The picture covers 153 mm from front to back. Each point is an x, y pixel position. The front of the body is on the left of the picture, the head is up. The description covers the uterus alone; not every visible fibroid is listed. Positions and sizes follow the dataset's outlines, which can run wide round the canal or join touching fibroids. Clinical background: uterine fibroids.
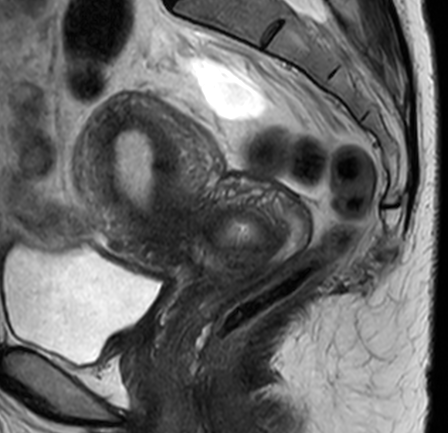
MRI of the female pelvis, T2-weighted sagittal section, close-up.
The plane lies through the endometrial and endocervical canals. There is an 8 x 4 mm fibroid in the posterior body.
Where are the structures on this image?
Myometrium: (189, 206).
The endometrium lies at (132, 151).
Endocervical canal: (238, 233).
Fibroid: (162, 165).